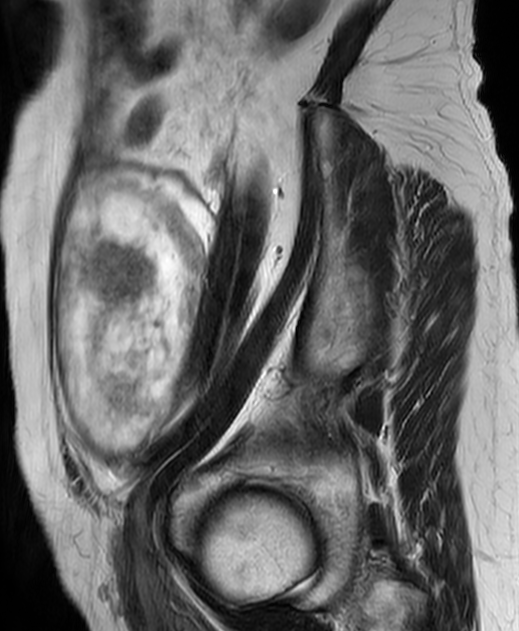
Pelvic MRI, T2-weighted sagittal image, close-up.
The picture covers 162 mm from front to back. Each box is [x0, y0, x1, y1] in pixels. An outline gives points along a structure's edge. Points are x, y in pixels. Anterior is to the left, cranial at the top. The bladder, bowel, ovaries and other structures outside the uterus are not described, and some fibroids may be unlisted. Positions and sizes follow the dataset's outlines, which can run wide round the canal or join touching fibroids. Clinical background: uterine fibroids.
The plane lies through a fibroid, away from the endometrium. A leiomyoma measures 95 x 45 mm. It is heterogeneous on T2, with areas of lower and higher signal.
[{"name": "leiomyoma", "at": "box [56, 162, 211, 462]"}]